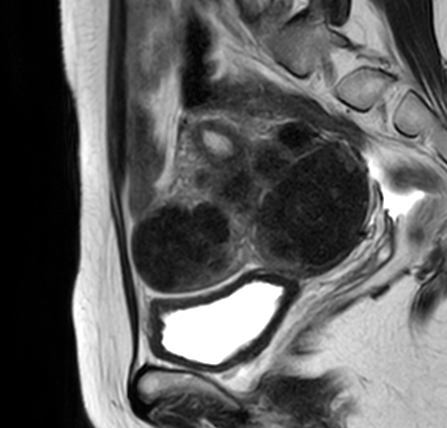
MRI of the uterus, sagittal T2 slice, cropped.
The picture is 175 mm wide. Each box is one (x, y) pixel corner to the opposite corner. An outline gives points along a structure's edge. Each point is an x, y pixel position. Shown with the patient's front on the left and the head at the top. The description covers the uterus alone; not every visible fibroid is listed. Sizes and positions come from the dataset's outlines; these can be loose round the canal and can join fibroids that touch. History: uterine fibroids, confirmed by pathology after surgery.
The slice passes through the body of the uterus and its endometrium. At least four fibroids are seen. Fibroid 1 at (312, 216): 59 x 48 mm, intramural/subserosal. Fibroid 2 at (174, 250): 42 x 40 mm, high in the anterior body, near the fundus. Fibroid 3 at (235, 189): 13 x 9 mm, in the anterior body. Fibroid 4 at (202, 179): 10 x 8 mm, intramural. All are hypointense to the myometrium on T2. Fibroid 1 lies mostly within the myometrium and has a subserosal part.